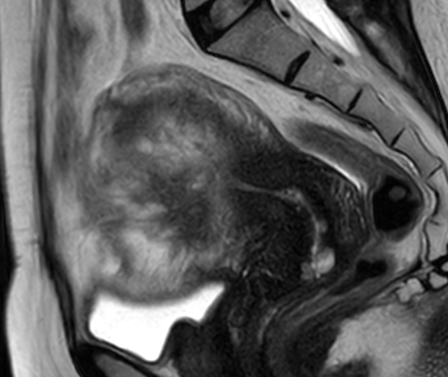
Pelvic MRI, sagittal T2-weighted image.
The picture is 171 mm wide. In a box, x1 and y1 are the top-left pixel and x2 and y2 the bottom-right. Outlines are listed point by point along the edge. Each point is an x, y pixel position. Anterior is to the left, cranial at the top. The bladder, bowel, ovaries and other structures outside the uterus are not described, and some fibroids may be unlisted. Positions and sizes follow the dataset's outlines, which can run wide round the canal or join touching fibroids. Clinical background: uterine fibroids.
The plane lies through the endometrial and endocervical canals. In this plane the uterus measures 11.6 x 8.8 cm, fibroids included. There is a 7.4 x 6.3 cm fibroid. It is heterogeneous on T2, with areas of lower and higher signal. At least four nabothian cysts are seen, the largest 1.0 cm.
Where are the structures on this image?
The uterus with any fibroids lies at outline 163,65 193,69 245,95 294,146 346,180 362,214 363,241 317,277 277,289 255,285 245,267 221,258 173,290 137,294 119,285 95,263 82,237 90,113 111,87.
The endometrial and endocervical canal is seen at outline 231,176 255,188 297,189 303,194 319,220 318,227 324,246 315,255 315,268 322,272 314,272 311,268 315,266 311,258 317,248 313,245 315,224 309,208 293,198 228,188.
The fibroid lies at outline 162,106 188,108 227,137 233,152 227,197 236,234 227,253 188,284 137,294 104,272 83,242 82,173 99,138.
Nabothian cyst 1 occupies box x1=316 y1=247 x2=334 y2=271.
Nabothian cyst 2 occupies box x1=302 y1=263 x2=314 y2=279.
Nabothian cyst 3 lies at box x1=319 y1=219 x2=326 y2=231.
Nabothian cyst 4 occupies box x1=311 y1=246 x2=315 y2=253.